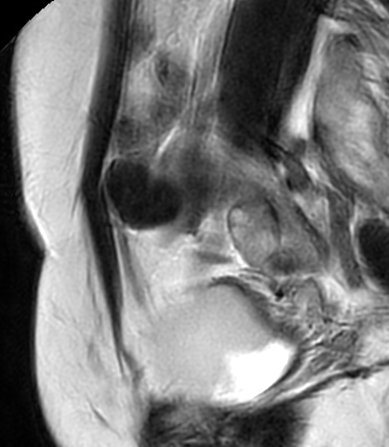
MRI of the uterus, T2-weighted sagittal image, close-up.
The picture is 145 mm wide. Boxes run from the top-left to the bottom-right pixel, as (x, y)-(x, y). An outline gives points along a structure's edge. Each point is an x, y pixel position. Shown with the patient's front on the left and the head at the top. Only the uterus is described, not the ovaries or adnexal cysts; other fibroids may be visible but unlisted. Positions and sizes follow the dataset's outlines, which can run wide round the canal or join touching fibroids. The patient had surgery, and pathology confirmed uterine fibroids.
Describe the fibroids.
A 3.2 x 2.3 cm intramural/subserosal myoma is seen. It lies mostly within the myometrium and has a subserosal part. It is T2 hypointense to the myometrium.
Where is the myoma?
Box (105, 160)-(183, 228).
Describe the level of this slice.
The plane lies through the lateral part of the uterus.